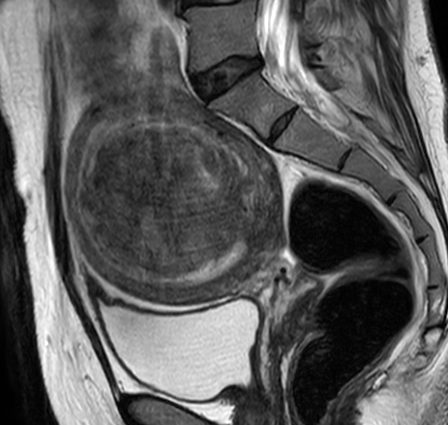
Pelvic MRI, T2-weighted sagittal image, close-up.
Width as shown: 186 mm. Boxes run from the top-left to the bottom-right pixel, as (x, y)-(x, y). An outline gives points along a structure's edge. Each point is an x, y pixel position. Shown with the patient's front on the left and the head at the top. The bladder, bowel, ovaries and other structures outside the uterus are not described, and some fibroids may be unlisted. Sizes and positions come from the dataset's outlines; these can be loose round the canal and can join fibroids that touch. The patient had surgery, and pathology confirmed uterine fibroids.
The plane lies through the lateral part of the uterus, away from the endometrium. A 78 x 72 mm fibroid is seen. It is about isointense to the myometrium on T2.
The whole uterus lies at box (64, 81)-(284, 302).
The fibroid is seen at box (79, 116)-(257, 281).